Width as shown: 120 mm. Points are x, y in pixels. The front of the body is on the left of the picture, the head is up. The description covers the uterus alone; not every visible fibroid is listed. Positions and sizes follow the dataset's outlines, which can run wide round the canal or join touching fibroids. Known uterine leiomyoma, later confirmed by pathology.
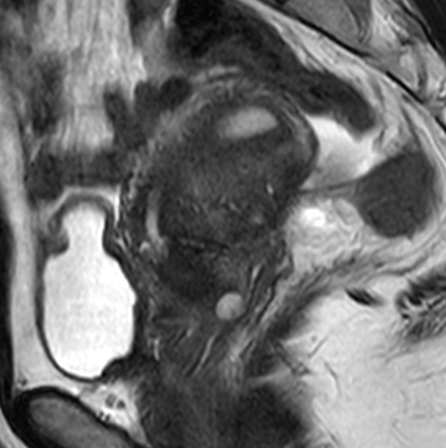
MRI of the uterus, sagittal T2-weighted image, magnified view.
Level: through the endometrial canal. Two leiomyomas are recorded on this image. Leiomyoma 1: 12 x 8 mm, intramural, in the posterior uterine body, T2 isointense to the myometrium. Leiomyoma 2: 7 x 5 mm, intramural, at the posterior fundus. There is a nabothian cyst of 8 mm.
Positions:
- Myometrium: (182, 157)
- Endometrial canal: (240, 123)
- Canal at the isthmus: (152, 220)
- Leiomyoma 1: (254, 205)
- Leiomyoma 2: (294, 164)
- Nabothian cyst: (229, 304)